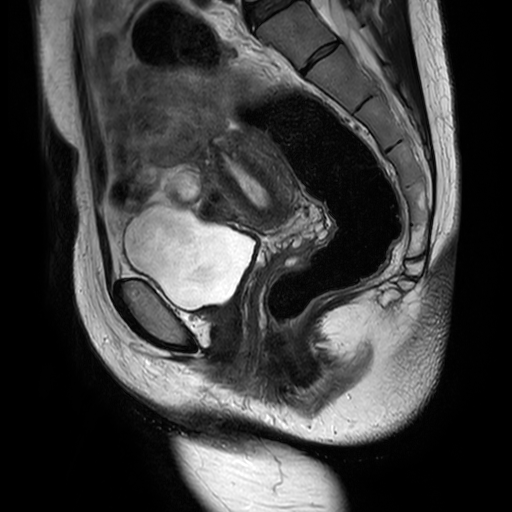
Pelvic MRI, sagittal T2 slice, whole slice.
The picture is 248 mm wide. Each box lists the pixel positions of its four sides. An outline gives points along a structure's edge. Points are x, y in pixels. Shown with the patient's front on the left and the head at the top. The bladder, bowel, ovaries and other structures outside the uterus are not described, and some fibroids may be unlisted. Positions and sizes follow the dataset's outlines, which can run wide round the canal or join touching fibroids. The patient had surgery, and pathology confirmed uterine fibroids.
This image runs through the body of the uterus and its endometrium. There is a 1.8 x 1.4 cm intramural/subserosal fibroid in the anterior body at (215, 204). It bulges the serosal contour. It lies 9 mm from the endometrium. Endometrial thickness is about 8 mm here.